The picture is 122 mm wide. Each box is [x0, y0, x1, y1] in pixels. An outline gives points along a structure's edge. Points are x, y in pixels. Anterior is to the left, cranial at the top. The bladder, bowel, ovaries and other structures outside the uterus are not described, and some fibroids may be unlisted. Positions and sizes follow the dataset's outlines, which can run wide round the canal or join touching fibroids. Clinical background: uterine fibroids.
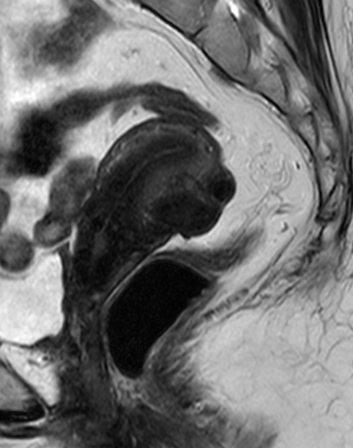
MRI of the pelvis, T2-weighted sagittal image, close-up.
The slice passes through the endometrial canal. Two leiomyomas are recorded on this image. Leiomyoma 1: 23 x 14 mm, in the posterior body, T2 hypointense to the myometrium. Leiomyoma 2: 9 x 8 mm, intramural/subserosal, at the posterior fundus.
On this image:
- Uterus with any fibroids: box [71, 116, 235, 298]
- Endometrial and endocervical canal: box [90, 148, 181, 273]
- Leiomyoma 1: box [150, 192, 216, 230]
- Leiomyoma 2: box [207, 179, 233, 202]